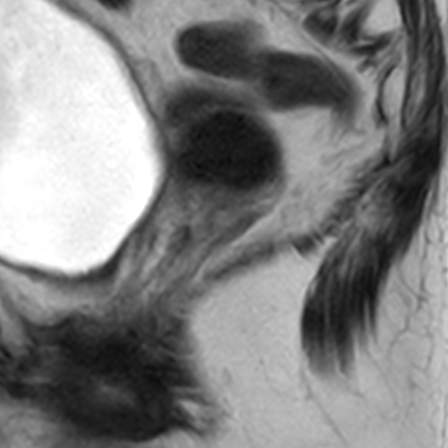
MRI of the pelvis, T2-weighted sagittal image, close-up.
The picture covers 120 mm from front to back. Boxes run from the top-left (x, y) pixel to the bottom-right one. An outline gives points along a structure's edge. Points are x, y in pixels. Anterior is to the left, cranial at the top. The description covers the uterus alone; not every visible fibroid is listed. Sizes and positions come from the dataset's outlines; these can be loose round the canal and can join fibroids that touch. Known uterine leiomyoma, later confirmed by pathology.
Level: through the cervix and its canal but beside the endometrium. A 34 x 28 mm myoma is seen. It is T2 hypointense to the myometrium.